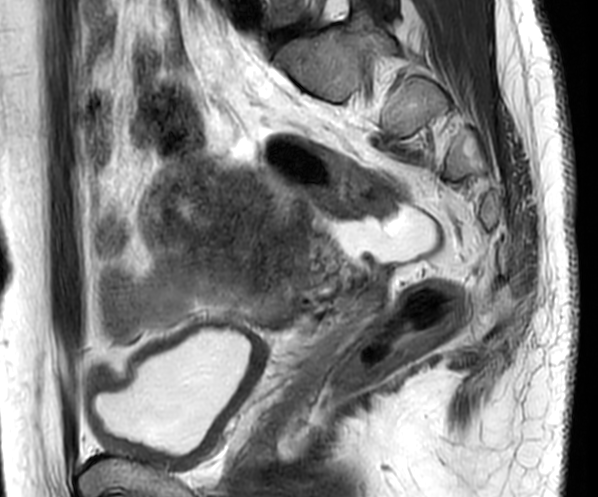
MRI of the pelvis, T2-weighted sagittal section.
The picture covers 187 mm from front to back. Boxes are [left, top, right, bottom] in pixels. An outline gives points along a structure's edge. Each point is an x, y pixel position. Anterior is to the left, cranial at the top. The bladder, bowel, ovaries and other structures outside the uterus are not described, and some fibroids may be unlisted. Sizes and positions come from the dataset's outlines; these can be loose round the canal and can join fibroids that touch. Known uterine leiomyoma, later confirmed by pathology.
Level: through the edge of the endometrial canal.
The whole uterus lies at box [137, 155, 334, 302].
The endometrium occupies box [177, 197, 191, 218].